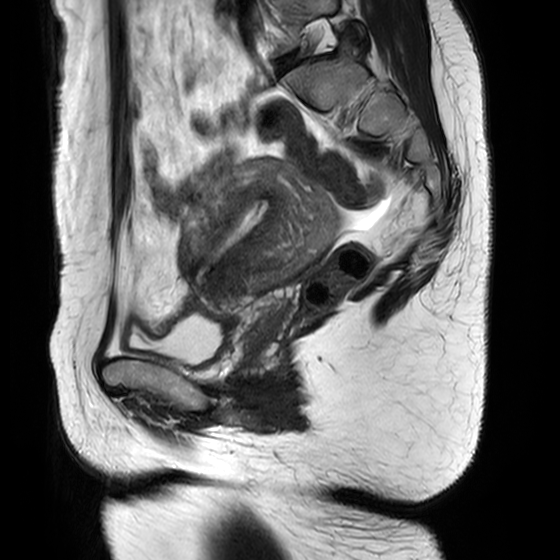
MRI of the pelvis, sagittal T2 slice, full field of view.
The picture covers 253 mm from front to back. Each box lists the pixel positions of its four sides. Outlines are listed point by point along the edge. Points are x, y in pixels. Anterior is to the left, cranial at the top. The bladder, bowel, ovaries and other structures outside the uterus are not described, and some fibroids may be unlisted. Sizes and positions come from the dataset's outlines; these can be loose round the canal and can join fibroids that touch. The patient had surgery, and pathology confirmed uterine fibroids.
Level: through the body of the uterus and its endometrium. The endometrium is about 6 mm thick on this image.
Uterus: box left=179, top=158, right=335, bottom=298.
The endometrial canal occupies outline (259, 201) (267, 202) (266, 209) (245, 234) (207, 268) (202, 277) (203, 286) (201, 285) (197, 280) (199, 271) (231, 236) (252, 206).